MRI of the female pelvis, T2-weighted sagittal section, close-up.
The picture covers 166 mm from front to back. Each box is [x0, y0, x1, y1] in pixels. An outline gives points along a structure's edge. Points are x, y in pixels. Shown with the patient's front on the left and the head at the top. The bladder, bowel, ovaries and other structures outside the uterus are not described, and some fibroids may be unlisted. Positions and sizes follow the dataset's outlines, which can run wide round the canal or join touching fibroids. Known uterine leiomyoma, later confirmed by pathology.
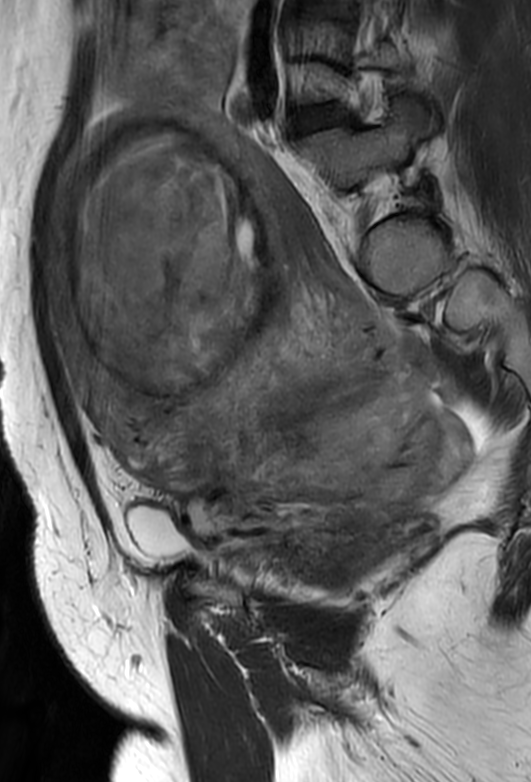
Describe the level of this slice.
The slice passes through the myometrium, at the margin of the endometrial canal.
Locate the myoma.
Box [73, 121, 274, 396].
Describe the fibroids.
An intramural myoma measures 8.7 x 6.3 cm. It is T2 isointense to the myometrium.
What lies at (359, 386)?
Endometrium.